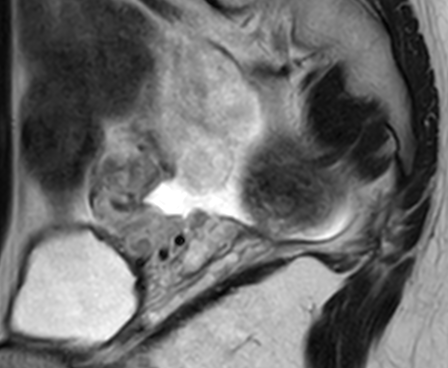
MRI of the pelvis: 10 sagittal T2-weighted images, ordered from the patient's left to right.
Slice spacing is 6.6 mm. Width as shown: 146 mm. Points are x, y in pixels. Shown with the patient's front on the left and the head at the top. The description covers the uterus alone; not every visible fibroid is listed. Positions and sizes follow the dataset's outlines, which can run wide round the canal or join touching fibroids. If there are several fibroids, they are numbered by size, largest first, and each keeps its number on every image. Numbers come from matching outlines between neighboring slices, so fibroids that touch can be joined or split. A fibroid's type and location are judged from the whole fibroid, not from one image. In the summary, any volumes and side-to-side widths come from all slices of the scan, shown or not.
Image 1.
The plane lies through fibroid tissue at the edge of the uterus. A 3.4 x 3.0 cm subserosal myoma is seen off the posterior body and fundus. It has heterogeneous T2 signal. Points: myoma (288, 192).
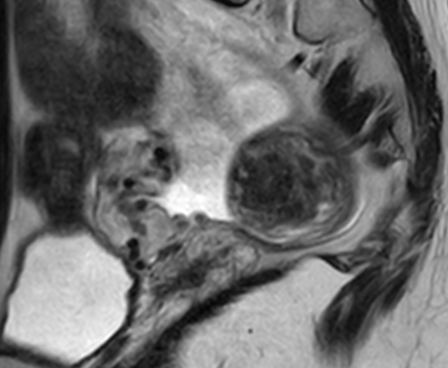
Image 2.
The plane lies through a fibroid, away from the endometrium. There is a 4.3 x 4.0 cm subserosal myoma off the posterior body and fundus. It has heterogeneous T2 signal. Points: myoma (290, 186).
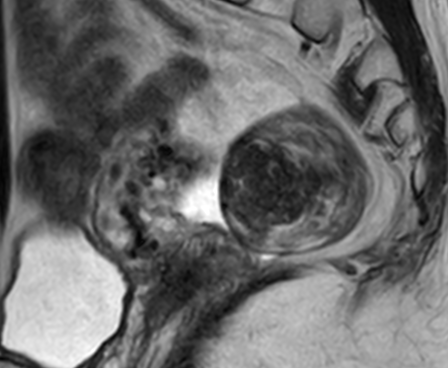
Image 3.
The plane lies through a fibroid, away from the endometrium. A 5.2 x 4.9 cm subserosal myoma is seen off the posterior body and fundus. It is heterogeneous on T2, with areas of lower and higher signal. Points: myoma (296, 182).
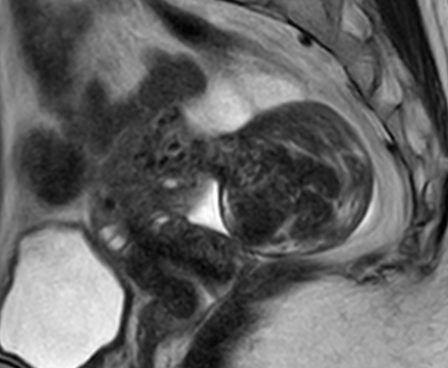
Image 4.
This image runs through the cervix and its canal but beside the endometrium. A subserosal myoma off the posterior body and fundus measures 5.7 x 5.4 cm. It has heterogeneous T2 signal. Points: myometrium (154, 172), endocervical canal (195, 278), myoma (296, 179).
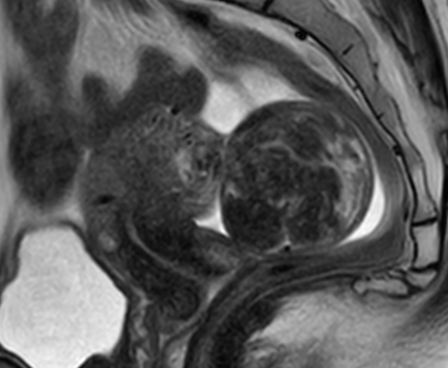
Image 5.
The slice passes through the endocervical canal, with the endometrium out of plane. A 5.5 x 5.2 cm subserosal myoma is seen off the posterior body and fundus. It is heterogeneous on T2, with areas of lower and higher signal. Points: myometrium (163, 165), endocervical canal (201, 281), myoma (296, 177).
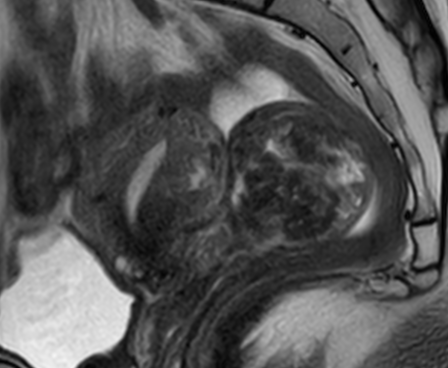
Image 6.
Level: through the body of the uterus and its endometrium. A 5.1 x 4.7 cm subserosal myoma is seen off the posterior body and fundus. It is heterogeneous on T2, with areas of lower and higher signal. The endometrium is about 5 mm thick on this image. Points: myometrium (159, 253), endometrium (142, 177), myoma (294, 182).
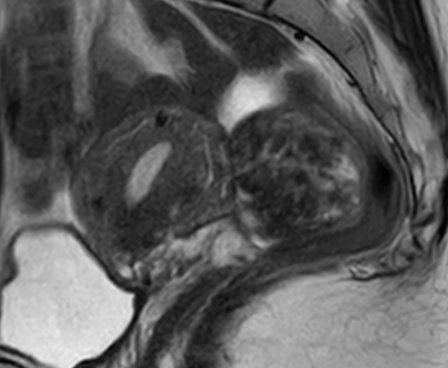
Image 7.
This image runs through the endometrial canal. A subserosal myoma off the posterior body and fundus measures 5.1 x 4.9 cm. It is heterogeneous on T2, with areas of lower and higher signal. Points: myometrium (195, 182), endometrium (145, 171), myoma (297, 175).
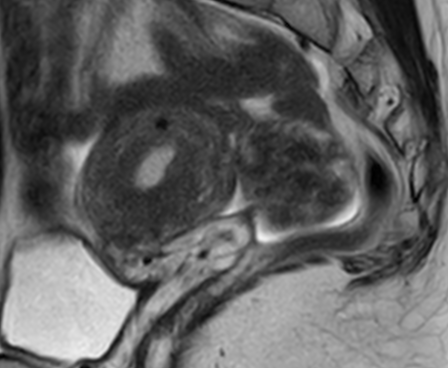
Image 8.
The plane lies through the endometrial canal. A 4.1 x 3.5 cm subserosal myoma is seen off the posterior body and fundus. It is heterogeneous on T2, with areas of lower and higher signal. Points: myometrium (136, 221), endometrium (148, 172), myoma (296, 172).
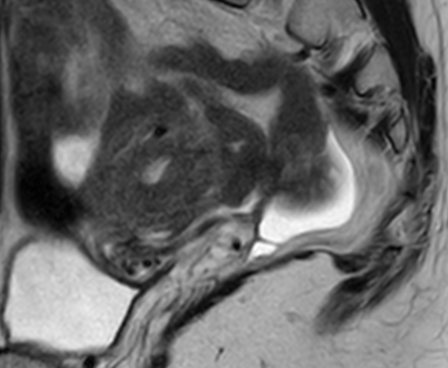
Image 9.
The plane lies through the endometrial canal. A 2.9 x 2.8 cm myoma is seen. This slice cuts it off-center. It has heterogeneous T2 signal. Points: myometrium (118, 206), endometrium (154, 169), myoma (303, 172).
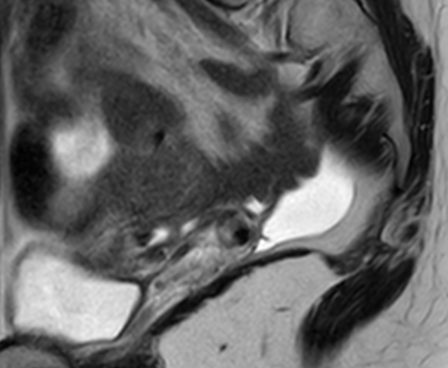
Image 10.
The slice passes through the right lateral part of the uterus. Points: myometrium (163, 188).
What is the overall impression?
One myoma is recorded. The myoma (image 4): 5.7 x 5.4 x 5.9 cm, subserosal, off the posterior body and fundus, heterogeneous T2 signal.